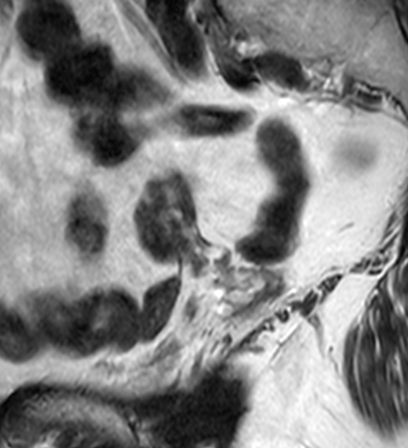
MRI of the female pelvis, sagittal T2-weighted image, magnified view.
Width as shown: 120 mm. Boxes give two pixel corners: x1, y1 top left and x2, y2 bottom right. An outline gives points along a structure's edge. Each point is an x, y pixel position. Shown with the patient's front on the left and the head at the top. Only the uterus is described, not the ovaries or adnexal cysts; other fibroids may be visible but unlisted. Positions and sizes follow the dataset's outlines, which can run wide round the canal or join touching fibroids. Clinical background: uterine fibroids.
Level: through the lateral part of the uterus, away from the endometrium.
Uterus: box x1=137 y1=176 x2=195 y2=263.